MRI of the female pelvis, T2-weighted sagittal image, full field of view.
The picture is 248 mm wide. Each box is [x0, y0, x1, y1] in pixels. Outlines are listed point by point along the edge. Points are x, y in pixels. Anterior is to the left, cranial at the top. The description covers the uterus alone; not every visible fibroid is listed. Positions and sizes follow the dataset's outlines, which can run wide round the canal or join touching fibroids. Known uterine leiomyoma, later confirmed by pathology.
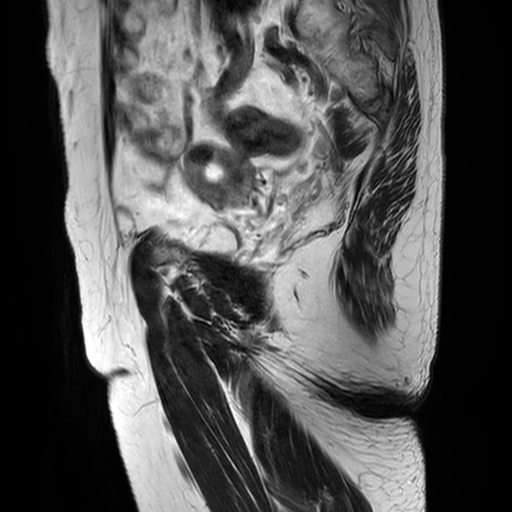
Level: through the body of the uterus and its endometrium. This slice shows at least two fibroids. Fibroid 1: 12 x 9 mm, T2 hypointense to the myometrium. Fibroid 2: 5 x 5 mm, in the posterior body.
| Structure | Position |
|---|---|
| whole uterus | outline 202,142 230,148 253,166 254,182 243,205 216,209 197,198 181,179 179,158 |
| endometrium | box [204, 162, 223, 180] |
| fibroid 1 | outline 205,145 210,146 212,149 211,158 203,162 194,162 189,157 190,150 |
| fibroid 2 | box [233, 171, 241, 180] |